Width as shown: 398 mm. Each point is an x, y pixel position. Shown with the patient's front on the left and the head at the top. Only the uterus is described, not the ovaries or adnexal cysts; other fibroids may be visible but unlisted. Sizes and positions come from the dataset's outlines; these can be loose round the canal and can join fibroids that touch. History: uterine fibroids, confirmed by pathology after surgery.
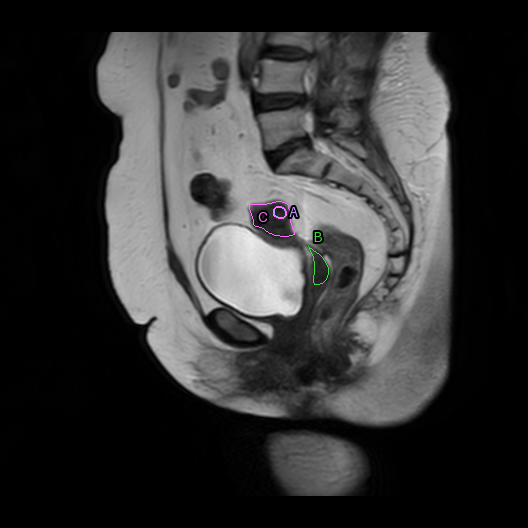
MRI of the pelvis, T2-weighted sagittal image, with lettered outlines.
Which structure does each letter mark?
A: leiomyoma
B: myometrium
C: myometrium
The slice passes through the lateral part of the uterus. An intramural leiomyoma at (279, 212) measures 10 x 9 mm. It is T2 isointense to the myometrium.